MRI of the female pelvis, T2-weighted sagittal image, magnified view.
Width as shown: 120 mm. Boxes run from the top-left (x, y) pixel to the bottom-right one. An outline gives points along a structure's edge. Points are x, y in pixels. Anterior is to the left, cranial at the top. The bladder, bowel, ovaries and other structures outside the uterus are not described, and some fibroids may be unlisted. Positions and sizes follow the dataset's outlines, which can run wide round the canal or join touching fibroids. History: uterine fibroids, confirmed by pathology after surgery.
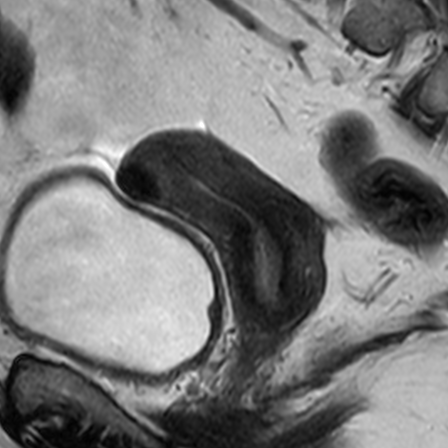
The plane lies through the endometrial and endocervical canals. Anteverted uterus. A 14 x 9 mm intramural/subserosal leiomyoma is seen at the anterior fundus. It bulges the serosal contour. The distance from it to the endometrium is 8 mm. It is hypointense to the myometrium on T2.
The uterus occupies outline 170,131 200,131 229,145 318,220 319,296 306,318 279,329 247,324 234,311 214,239 156,200 121,190 116,172 125,160.
The endometrial and endocervical canal lies at outline 182,167 215,195 224,197 244,210 252,220 259,220 264,225 281,252 281,277 274,304 266,304 257,297 252,225 247,217 193,183 183,173.
The leiomyoma occupies outline 121,167 145,170 155,183 156,198 145,202 123,192 116,178 116,172.